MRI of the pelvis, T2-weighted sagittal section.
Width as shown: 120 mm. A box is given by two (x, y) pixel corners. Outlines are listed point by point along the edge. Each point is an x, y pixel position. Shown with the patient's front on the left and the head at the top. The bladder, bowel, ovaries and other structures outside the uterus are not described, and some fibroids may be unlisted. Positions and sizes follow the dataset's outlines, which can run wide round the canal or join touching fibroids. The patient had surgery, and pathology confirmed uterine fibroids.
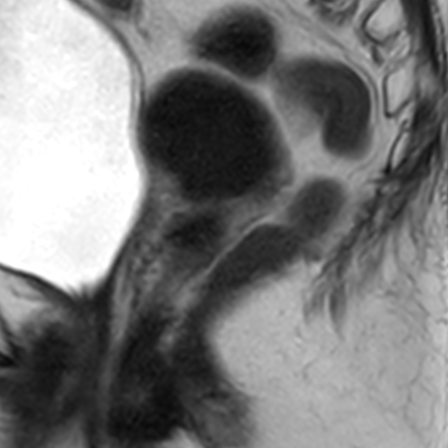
Findings: The slice passes through the myometrium beside the endometrial canal. This slice shows at least two myomas. Myoma 1: 37 x 32 mm, intramural/subserosal. Myoma 2: 19 x 16 mm, intramural. Both are hypointense to the myometrium on T2. Myoma 1 lies mostly within the myometrium and has a subserosal part.
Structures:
- Uterus with any fibroids: box (114, 64)-(293, 311)
- Myoma 1: box (143, 77)-(275, 199)
- Myoma 2: box (165, 206)-(229, 265)
Impression: Multiple uterine myomas, the largest 37 x 32 mm in this plane.